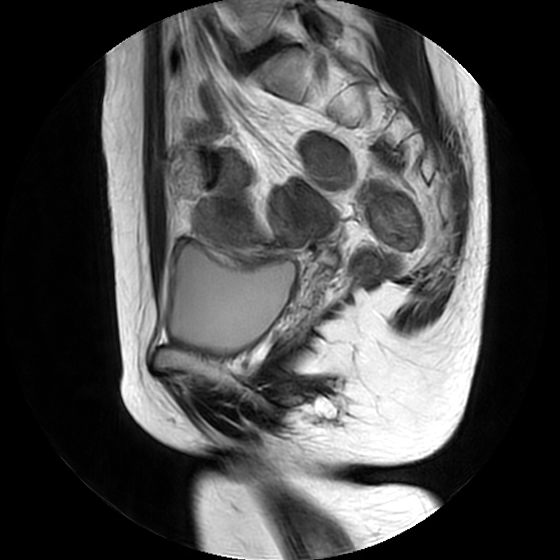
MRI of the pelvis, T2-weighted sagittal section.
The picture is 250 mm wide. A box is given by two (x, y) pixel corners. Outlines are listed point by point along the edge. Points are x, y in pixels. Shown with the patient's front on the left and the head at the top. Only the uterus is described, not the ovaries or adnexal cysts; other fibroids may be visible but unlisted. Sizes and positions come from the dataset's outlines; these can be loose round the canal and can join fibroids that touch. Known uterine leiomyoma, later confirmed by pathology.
This image runs through the lateral part of the uterus, away from the endometrium.
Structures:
- Uterus with any fibroids: box (190, 198)-(268, 247)